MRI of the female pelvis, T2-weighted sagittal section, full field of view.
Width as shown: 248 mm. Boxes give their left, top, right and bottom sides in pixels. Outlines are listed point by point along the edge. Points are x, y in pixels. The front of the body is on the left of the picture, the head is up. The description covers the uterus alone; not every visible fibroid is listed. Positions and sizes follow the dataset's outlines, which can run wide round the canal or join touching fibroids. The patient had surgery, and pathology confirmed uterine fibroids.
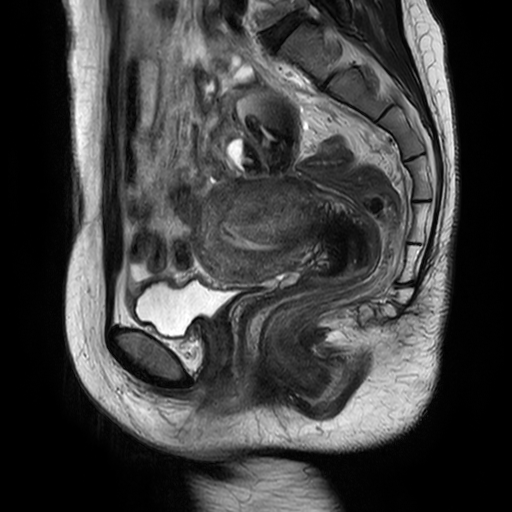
This image runs along the endocervical canal and up the endometrial canal. Anteverted uterus. The endometrium is about 5 mm thick on this image.
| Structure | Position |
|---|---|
| uterus | outline (279, 175) (305, 180) (355, 208) (372, 231) (370, 263) (338, 277) (319, 273) (311, 260) (257, 283) (232, 283) (211, 276) (197, 258) (191, 238) (203, 197) (221, 182) |
| endometrium | outline (222, 221) (227, 222) (236, 233) (253, 242) (263, 245) (275, 243) (284, 244) (274, 248) (243, 248) (232, 243) (223, 236) (219, 236) (219, 226) |
| endocervical canal | box left=344, top=240, right=357, bottom=276 |